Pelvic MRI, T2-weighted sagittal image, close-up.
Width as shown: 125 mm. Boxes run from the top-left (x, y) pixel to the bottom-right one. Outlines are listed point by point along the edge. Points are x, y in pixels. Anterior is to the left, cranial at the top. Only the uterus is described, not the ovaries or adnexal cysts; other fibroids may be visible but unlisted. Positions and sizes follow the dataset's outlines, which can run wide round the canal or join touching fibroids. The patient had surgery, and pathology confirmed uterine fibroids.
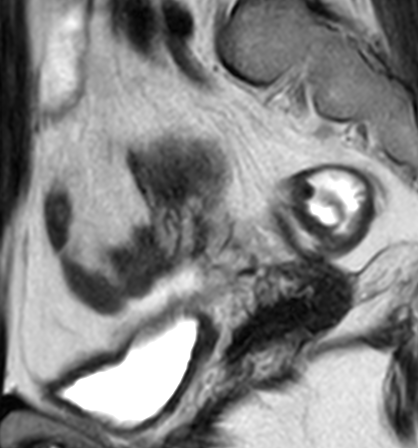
Level: through the lateral part of the uterus.
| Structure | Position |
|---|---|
| whole uterus (part 1) | outline 159,138 201,140 221,150 229,163 229,178 226,194 214,206 204,206 196,198 183,206 148,201 128,155 |
| whole uterus (part 2) | outline 281,266 335,269 347,292 340,317 319,329 290,324 264,330 257,320 256,305 259,279 269,269 |